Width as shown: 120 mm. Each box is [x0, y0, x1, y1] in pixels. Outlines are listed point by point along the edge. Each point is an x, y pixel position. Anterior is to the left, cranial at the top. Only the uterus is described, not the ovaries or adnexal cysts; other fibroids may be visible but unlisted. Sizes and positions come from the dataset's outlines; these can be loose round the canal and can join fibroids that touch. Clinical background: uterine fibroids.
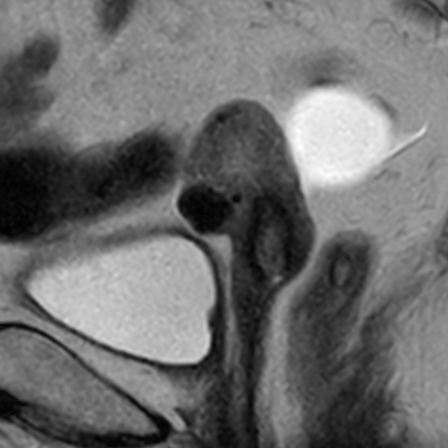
MRI of the female pelvis, sagittal T2-weighted image, cropped.
The plane lies along the endocervical canal and up the endometrial canal. A 16 x 13 mm intramural/subserosal myoma is seen. It lies mostly within the myometrium and has a subserosal part. It is hypointense to the myometrium on T2.
Structures:
- Whole uterus: outline 224,99 252,99 280,123 315,228 308,258 252,302 241,302 232,286 228,237 193,230 176,208 187,145
- Endometrial and endocervical canal: outline 237,137 252,137 258,141 258,184 284,226 282,274 276,278 267,278 258,254 263,213 262,199 243,171 223,169 224,152
- Myoma: outline 193,186 210,186 224,197 232,219 217,230 193,230 176,208 180,193